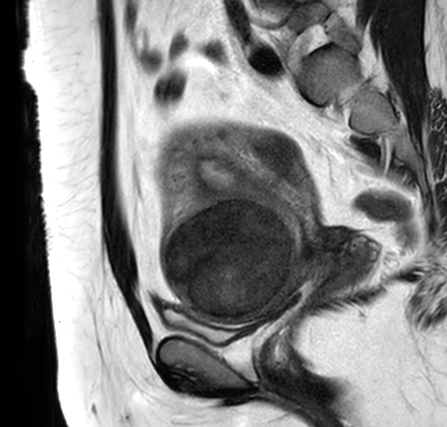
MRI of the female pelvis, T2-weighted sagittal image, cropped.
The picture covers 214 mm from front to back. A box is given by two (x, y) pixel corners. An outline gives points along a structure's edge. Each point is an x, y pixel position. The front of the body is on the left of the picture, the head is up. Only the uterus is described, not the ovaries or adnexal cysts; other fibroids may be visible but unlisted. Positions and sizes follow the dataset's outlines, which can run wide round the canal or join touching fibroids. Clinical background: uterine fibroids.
The slice passes through the body of the uterus and its endometrium. This slice shows at least two fibroids. Fibroid 1: 6.3 x 5.5 cm, transmural (submucosal/subserosal), in the anterior uterine body. Fibroid 2: 2.2 x 2.0 cm, in the posterior body. Both are hypointense to the myometrium on T2.
The uterus with any fibroids occupies box (159, 123)-(367, 325).
The endometrial canal (part 1) occupies box (199, 160)-(235, 188).
The endometrial canal (part 2) lies at box (296, 218)-(304, 256).
Fibroid 1 occupies box (165, 200)-(290, 317).
Fibroid 2 lies at box (253, 132)-(296, 175).